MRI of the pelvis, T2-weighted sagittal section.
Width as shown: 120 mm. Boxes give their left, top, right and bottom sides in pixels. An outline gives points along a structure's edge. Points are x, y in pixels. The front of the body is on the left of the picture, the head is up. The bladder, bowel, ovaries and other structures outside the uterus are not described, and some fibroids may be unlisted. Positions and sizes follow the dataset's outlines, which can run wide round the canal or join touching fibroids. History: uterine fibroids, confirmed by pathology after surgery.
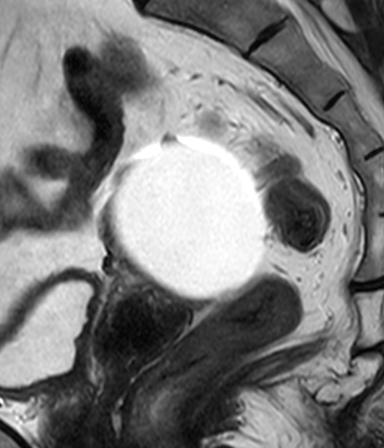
This image runs through the cervix.
[{"name": "cervix", "at": "outline (114, 193) (117, 241) (158, 284) (197, 304) (165, 343) (120, 368) (104, 363) (96, 351) (101, 312) (114, 284) (104, 272) (98, 219)"}]